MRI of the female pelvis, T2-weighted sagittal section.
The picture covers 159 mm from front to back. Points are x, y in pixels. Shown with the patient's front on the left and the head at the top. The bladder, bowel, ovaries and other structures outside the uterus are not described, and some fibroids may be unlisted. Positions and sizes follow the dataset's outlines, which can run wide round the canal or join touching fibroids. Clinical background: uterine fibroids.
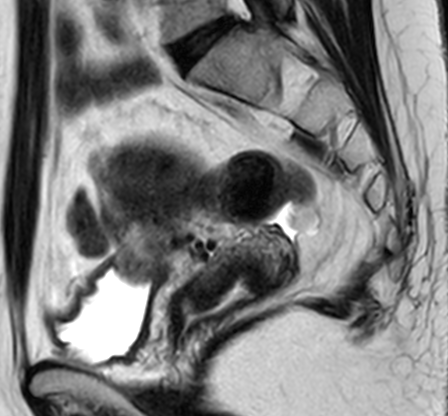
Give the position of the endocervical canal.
(240, 287).
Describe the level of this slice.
This image runs through the endocervical canal, with the endometrium out of plane.